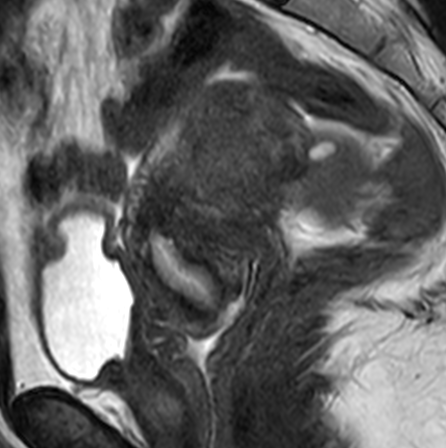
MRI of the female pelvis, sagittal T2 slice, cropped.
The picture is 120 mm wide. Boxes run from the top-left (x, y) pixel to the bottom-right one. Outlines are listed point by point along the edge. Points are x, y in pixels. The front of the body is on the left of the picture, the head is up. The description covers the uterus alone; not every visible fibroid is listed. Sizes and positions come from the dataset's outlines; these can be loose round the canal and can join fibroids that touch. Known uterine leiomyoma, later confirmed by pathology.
Level: through the cervix and its canal but beside the endometrium. There is a 20 x 16 mm intramural myoma at (225, 157). It is T2 isointense to the myometrium.